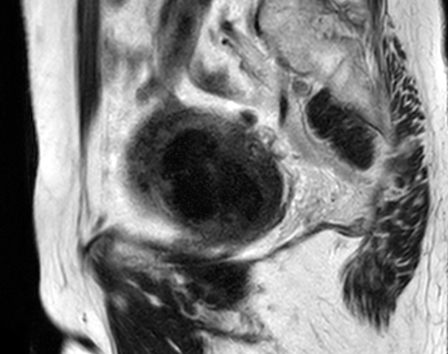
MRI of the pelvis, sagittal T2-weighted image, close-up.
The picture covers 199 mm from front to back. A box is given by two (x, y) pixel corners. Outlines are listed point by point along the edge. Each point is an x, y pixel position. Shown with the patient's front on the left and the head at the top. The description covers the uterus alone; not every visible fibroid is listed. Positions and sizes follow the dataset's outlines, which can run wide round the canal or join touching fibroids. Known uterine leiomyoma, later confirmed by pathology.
The slice passes through the lateral part of the uterus, away from the endometrium. At least three leiomyomas are seen. Leiomyoma 1: 28 x 19 mm. Leiomyoma 2: 31 x 18 mm, intramural. Leiomyoma 3: 25 x 20 mm, intramural. All are T2 hypointense to the myometrium. Leiomyoma 1 is larger on neighboring slices.
On this image:
- Whole uterus: box (120, 110)-(283, 239)
- Leiomyoma 1: box (161, 128)-(216, 175)
- Leiomyoma 2: box (216, 159)-(260, 218)
- Leiomyoma 3: box (173, 175)-(216, 223)